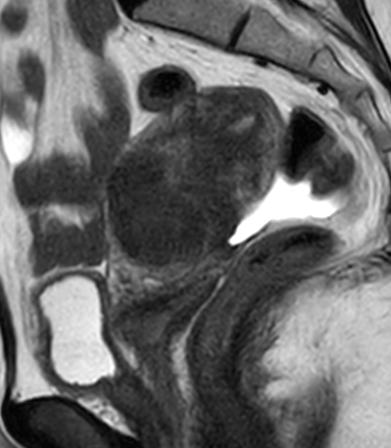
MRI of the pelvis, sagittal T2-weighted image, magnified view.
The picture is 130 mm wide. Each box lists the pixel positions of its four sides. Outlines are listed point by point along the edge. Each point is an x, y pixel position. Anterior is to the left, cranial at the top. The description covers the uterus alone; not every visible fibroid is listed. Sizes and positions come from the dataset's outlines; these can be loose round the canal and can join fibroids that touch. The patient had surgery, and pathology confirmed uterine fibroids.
The slice passes through the myometrium, at the margin of the endometrial canal. An intramural/subserosal myoma measures 4.4 x 3.8 cm. It bulges the serosal contour. It is T2 hypointense to the myometrium.